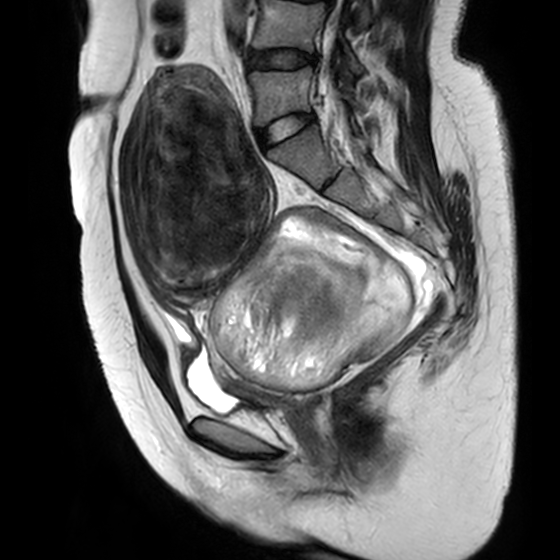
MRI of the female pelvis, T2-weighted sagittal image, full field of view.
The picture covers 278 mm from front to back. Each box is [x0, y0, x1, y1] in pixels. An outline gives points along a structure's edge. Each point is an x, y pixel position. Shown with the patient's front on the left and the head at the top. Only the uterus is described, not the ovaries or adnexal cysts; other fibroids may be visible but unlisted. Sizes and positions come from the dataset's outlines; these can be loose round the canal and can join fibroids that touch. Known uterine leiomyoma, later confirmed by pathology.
Level: through the lateral part of the uterus. A leiomyoma measures 102 x 70 mm. It has heterogeneous T2 signal.
Positions:
- Uterus: box [117, 64, 278, 306]
- Leiomyoma: box [132, 81, 266, 284]